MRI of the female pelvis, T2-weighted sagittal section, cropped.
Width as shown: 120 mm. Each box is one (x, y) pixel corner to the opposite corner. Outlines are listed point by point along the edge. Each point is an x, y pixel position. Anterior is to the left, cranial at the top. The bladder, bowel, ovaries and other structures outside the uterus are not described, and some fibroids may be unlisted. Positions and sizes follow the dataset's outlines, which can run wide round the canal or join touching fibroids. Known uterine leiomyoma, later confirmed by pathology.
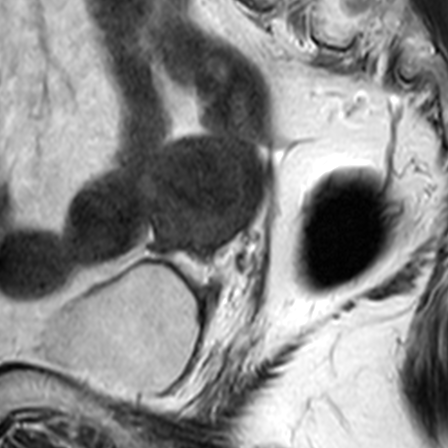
This image runs through the lateral part of the uterus.
Uterus with any fibroids: outline 188,136 241,140 259,165 255,215 246,228 205,250 161,246 152,224 161,150 168,141.